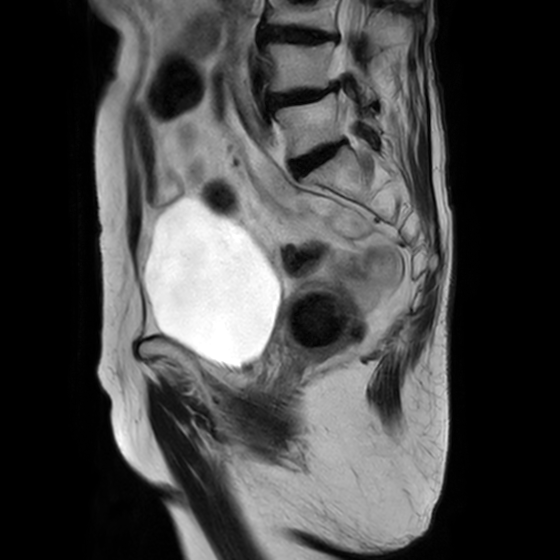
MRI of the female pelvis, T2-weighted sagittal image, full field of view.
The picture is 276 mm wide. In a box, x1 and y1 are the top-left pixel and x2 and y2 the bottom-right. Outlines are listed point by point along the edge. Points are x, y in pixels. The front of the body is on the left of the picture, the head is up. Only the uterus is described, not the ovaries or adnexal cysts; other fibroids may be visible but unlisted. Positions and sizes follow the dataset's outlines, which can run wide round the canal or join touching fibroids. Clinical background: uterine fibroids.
This image runs through the lateral part of the uterus. This slice shows at least two fibroids. Fibroid 1: 3.1 x 2.7 cm, intramural, T2 hypointense to the myometrium. Fibroid 2: 9 x 7 mm, intramural/subserosal.
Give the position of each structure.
Uterus: outline 318,278 337,284 358,303 367,327 365,338 298,371 283,369 268,351 283,306 303,283.
Fibroid 1 lies at outline 314,293 335,297 336,314 351,317 338,340 308,349 296,342 289,328 289,318 296,301.
Fibroid 2 lies at box x1=351 y1=326 x2=364 y2=341.